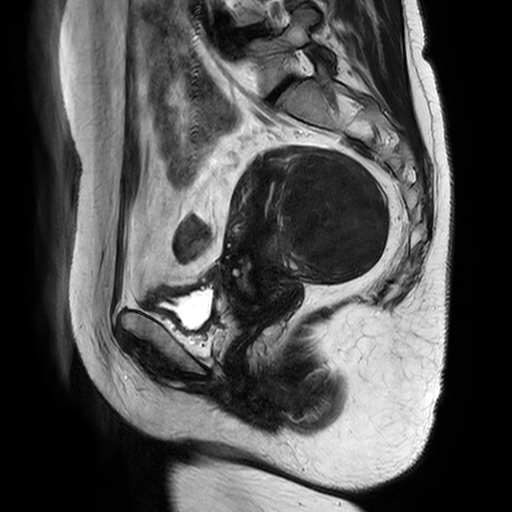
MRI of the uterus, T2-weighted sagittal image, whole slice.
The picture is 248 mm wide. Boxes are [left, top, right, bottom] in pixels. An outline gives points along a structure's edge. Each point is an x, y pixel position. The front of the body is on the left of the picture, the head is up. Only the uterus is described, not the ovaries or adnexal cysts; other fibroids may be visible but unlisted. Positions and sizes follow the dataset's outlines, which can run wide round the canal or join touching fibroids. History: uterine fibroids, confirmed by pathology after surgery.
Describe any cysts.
There is a nabothian cyst of 3 mm.
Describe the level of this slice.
The slice passes through the endometrial canal.
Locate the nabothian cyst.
Box [233, 270, 238, 274].
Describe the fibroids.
A 68 x 56 mm fibroid is seen in the posterior body. It is T2 isointense to the myometrium.
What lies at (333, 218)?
Fibroid.